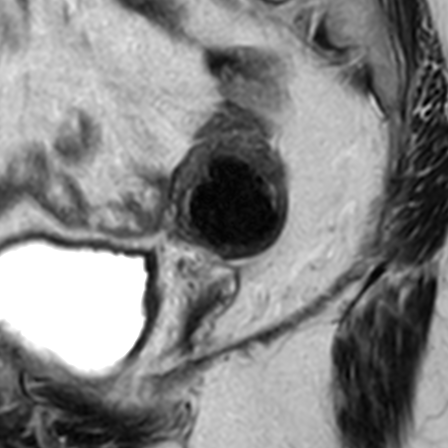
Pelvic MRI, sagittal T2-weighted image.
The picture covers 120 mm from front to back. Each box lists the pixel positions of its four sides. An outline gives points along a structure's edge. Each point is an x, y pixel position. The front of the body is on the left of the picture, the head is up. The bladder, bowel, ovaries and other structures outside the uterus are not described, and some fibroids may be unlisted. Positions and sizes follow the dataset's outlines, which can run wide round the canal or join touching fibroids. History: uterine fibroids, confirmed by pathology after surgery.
The plane lies through the lateral part of the uterus. A 2.6 x 2.3 cm intramural leiomyoma is seen. On T2 it is hypointense relative to the myometrium.
[{"name": "uterus with any fibroids", "at": "box left=169, top=135, right=288, bottom=258"}, {"name": "leiomyoma", "at": "box left=191, top=156, right=275, bottom=247"}]